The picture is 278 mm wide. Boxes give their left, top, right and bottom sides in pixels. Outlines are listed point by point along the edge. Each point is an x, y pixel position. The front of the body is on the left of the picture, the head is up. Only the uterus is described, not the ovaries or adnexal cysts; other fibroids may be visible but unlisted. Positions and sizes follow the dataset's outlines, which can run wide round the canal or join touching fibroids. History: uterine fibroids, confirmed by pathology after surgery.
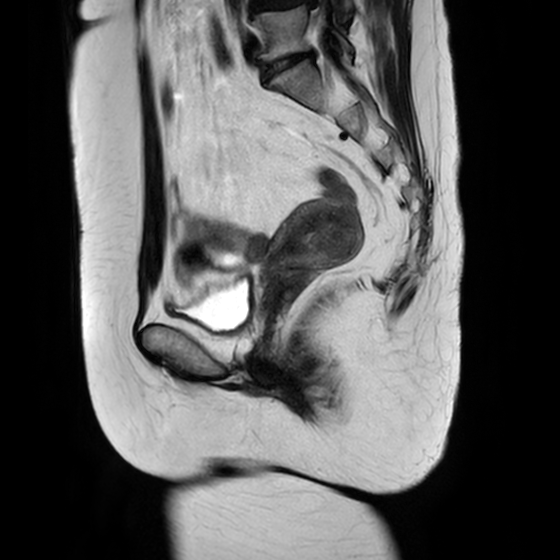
MRI of the pelvis, sagittal T2-weighted image, full field of view.
Level: through the myometrium, at the margin of the endometrial canal. Two fibroids are recorded on this image. Fibroid 1: 6 x 6 mm, intramural. Fibroid 2: 5 x 4 mm, intramural.
The uterus lies at box left=260, top=199, right=364, bottom=300.
Endometrial canal: outline (309, 233) (314, 233) (313, 233) (310, 236) (308, 241) (306, 242) (303, 242) (301, 240) (307, 234).
Fibroid 1 lies at box left=332, top=231, right=340, bottom=241.
Fibroid 2: box left=328, top=213, right=335, bottom=222.